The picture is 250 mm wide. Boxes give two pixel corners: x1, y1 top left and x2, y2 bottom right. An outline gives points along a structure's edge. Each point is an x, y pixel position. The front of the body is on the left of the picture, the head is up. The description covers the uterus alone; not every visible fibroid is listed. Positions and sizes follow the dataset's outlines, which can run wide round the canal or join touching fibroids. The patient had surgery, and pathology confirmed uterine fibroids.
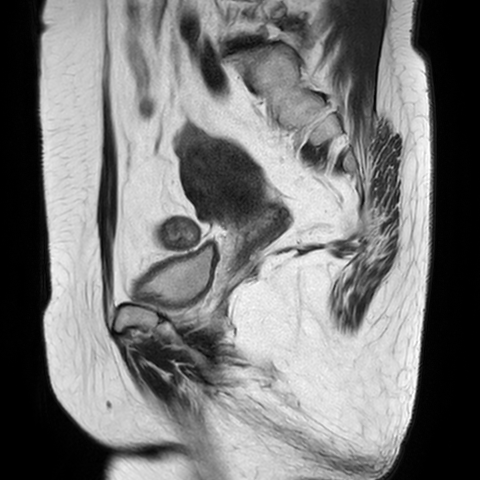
MRI of the female pelvis, T2-weighted sagittal section.
Level: through the lateral part of the uterus, away from the endometrium.
The uterus occupies box x1=179 y1=142 x2=264 y2=224.